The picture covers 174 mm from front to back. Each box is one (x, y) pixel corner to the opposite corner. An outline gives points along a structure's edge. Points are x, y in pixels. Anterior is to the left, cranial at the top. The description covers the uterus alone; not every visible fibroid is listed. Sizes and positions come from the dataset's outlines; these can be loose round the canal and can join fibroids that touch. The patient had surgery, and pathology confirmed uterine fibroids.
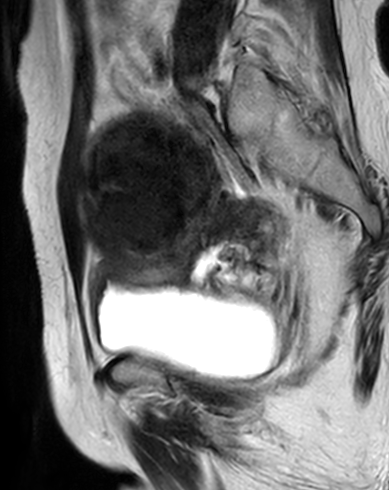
Pelvic MRI, sagittal T2-weighted image, magnified view.
The plane lies through the lateral part of the uterus. A 6.4 x 5.9 cm intramural/subserosal fibroid is seen. It bulges the serosal contour. It is T2 hypointense to the myometrium.